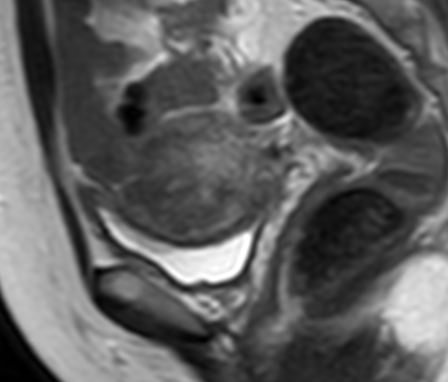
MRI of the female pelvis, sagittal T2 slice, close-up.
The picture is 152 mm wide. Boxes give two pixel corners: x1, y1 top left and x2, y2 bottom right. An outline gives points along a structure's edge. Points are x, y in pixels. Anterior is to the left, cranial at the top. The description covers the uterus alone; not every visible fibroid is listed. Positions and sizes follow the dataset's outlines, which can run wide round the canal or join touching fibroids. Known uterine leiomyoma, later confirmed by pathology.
The plane lies through the edge of the endometrial canal.
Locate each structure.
The uterus occupies outline 198,114 227,114 272,136 285,156 285,172 274,201 247,227 203,245 172,245 125,216 116,172 138,136.
The endometrium lies at box x1=167 y1=180 x2=181 y2=190.